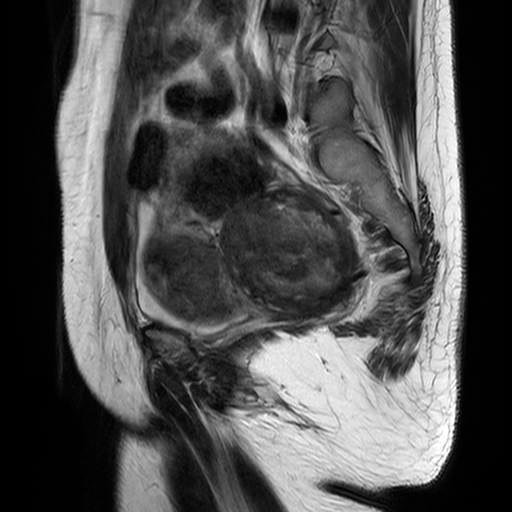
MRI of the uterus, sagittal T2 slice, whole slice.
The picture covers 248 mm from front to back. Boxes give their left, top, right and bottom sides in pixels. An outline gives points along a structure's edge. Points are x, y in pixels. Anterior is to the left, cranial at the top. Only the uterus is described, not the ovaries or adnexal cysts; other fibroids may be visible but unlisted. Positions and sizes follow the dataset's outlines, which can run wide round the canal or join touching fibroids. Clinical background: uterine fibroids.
This image runs through the lateral part of the uterus, away from the endometrium. This slice shows at least three myomas. Myoma 1 at (287, 252): 68 x 58 mm, intramural/subserosal. Myoma 2 at (189, 276): 56 x 39 mm. Myoma 3 at (213, 183): 50 x 34 mm. All are T2 hypointense to the myometrium. Myoma 1 lies mostly within the myometrium and has a subserosal part.